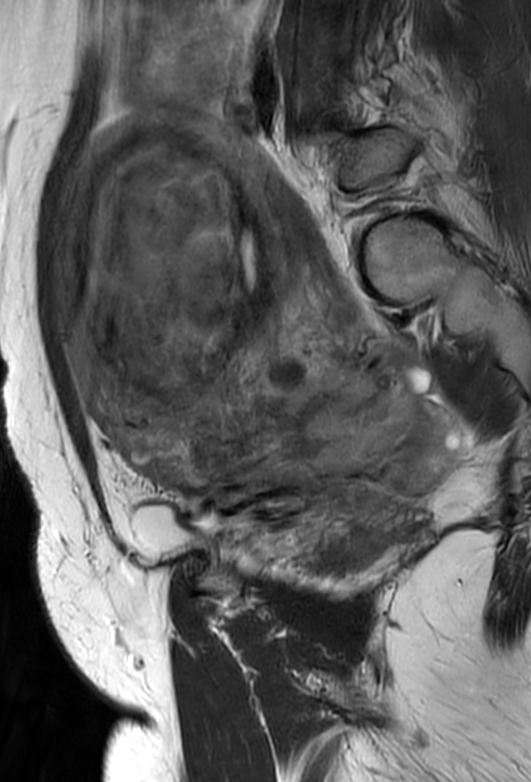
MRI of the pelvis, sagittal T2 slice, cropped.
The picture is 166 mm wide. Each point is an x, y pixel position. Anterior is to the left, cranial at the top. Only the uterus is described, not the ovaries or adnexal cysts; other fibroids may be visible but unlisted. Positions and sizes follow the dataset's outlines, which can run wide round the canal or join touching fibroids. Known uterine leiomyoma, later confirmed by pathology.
This image runs through the lateral part of the uterus, away from the endometrium. This slice shows at least two leiomyomas. Leiomyoma 1 at (174, 268): 8.5 x 5.7 cm, intramural, T2 isointense to the myometrium. Leiomyoma 2 at (286, 373): 1.1 x 1.0 cm, intramural, T2 hypointense to the myometrium.